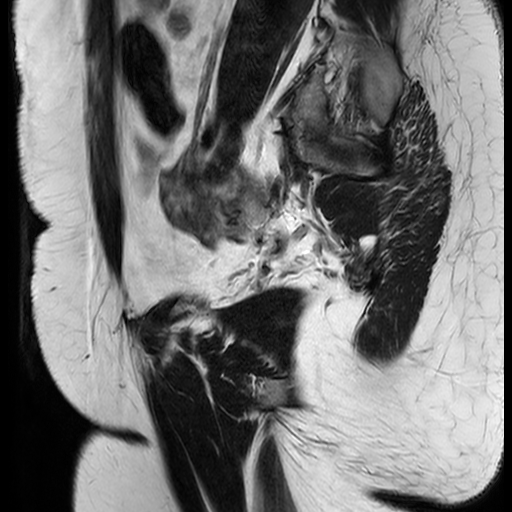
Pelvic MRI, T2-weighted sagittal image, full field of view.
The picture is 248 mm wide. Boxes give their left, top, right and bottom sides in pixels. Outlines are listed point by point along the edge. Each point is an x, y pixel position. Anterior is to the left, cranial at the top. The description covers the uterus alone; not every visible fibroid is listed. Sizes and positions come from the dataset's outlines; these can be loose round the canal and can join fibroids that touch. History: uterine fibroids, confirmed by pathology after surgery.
This image runs through the lateral part of the uterus, away from the endometrium.
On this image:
- Uterus: outline (235, 170) (261, 186) (268, 198) (269, 218) (255, 230) (250, 244) (235, 233) (226, 233) (208, 246) (167, 217) (160, 195) (163, 172) (216, 184)